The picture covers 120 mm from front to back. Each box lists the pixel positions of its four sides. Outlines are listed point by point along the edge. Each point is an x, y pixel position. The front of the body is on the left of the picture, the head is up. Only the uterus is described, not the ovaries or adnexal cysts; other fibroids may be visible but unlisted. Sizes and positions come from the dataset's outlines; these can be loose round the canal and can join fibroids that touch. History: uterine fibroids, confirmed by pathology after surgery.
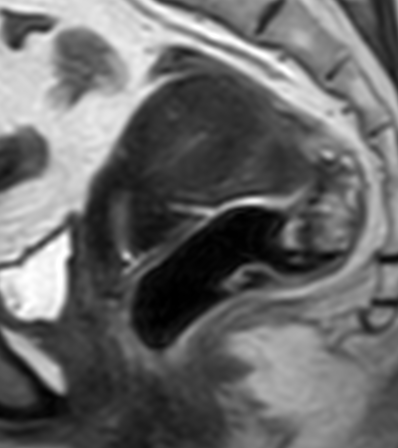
MRI of the pelvis, T2-weighted sagittal image.
The slice passes through the endometrial and endocervical canals. The uterus is retroverted. There is a 1.7 x 1.6 cm intramural/subserosal fibroid at the posterior fundus. It lies mostly within the myometrium and has a subserosal part. It is about isointense to the myometrium on T2. There is a nabothian cyst of 3 mm.
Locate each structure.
The uterus lies at outline (186, 76) (241, 78) (259, 88) (307, 151) (309, 174) (289, 194) (209, 204) (171, 199) (164, 206) (164, 249) (134, 261) (114, 289) (99, 289) (86, 254) (91, 186) (139, 109).
The endocervical canal lies at outline (124, 189) (129, 189) (126, 199) (126, 244) (136, 256) (136, 261) (129, 264) (126, 261) (131, 254) (126, 249) (121, 251) (121, 256) (116, 251) (111, 226) (111, 204).
The endometrial canal is seen at outline (191, 136) (201, 136) (166, 166) (161, 169) (154, 169) (156, 169) (159, 164) (166, 159) (171, 149) (186, 141).
Fibroid: outline (269, 144) (294, 144) (299, 146) (304, 169) (294, 186) (264, 189) (259, 176) (259, 151).
Nabothian cyst: box left=123, top=251, right=129, bottom=260.